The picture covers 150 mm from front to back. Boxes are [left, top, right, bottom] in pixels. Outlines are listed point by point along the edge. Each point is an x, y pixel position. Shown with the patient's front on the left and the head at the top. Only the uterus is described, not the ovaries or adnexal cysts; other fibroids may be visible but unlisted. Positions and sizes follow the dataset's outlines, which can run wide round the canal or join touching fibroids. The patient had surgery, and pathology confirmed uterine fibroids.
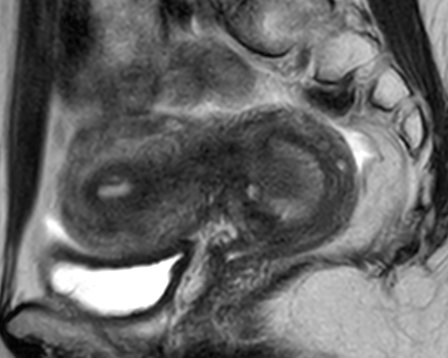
Pelvic MRI, sagittal T2-weighted image, close-up.
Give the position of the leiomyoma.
Box [245, 141, 304, 199].
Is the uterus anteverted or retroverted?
The uterus lies anteverted.
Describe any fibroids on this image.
A 24 x 18 mm leiomyoma is seen at (275, 178). It is larger on neighboring slices. It is T2 isointense to the myometrium.
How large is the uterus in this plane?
In this plane the uterus measures 102 x 51 mm, leiomyomas included.